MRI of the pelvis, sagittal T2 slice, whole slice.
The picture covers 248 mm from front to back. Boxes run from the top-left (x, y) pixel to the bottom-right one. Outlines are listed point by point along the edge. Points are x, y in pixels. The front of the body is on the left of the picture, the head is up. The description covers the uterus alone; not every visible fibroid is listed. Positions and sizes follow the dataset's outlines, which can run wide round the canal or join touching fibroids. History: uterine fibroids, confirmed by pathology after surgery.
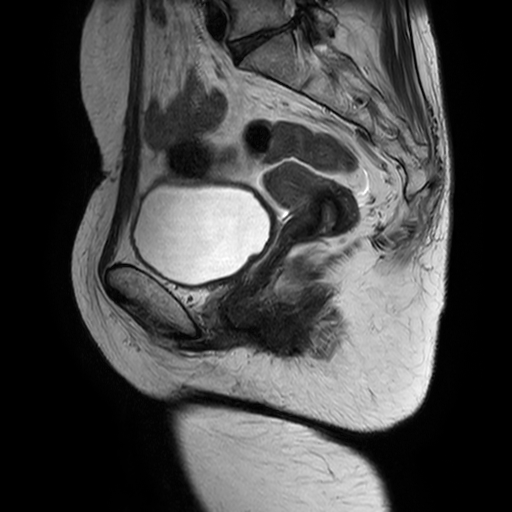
Level: through the endocervical canal and the edge of the endometrial canal. There is a 3 x 2 mm fibroid at (284, 204). At least two nabothian cysts are seen, the largest 5 mm.